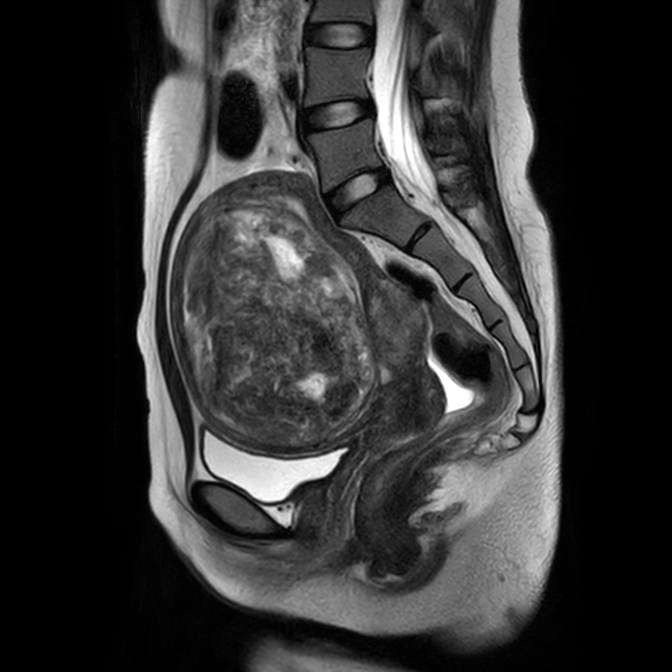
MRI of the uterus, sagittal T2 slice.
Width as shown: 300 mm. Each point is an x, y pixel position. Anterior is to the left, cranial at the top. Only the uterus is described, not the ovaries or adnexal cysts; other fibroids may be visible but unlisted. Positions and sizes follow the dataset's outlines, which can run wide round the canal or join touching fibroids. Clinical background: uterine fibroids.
The slice passes through the endometrial canal. Two fibroids are recorded on this image. Fibroid 1: 113 x 88 mm, transmural (submucosal/subserosal), in the anterior uterine body, heterogeneous T2 signal. Fibroid 2: 43 x 25 mm, transmural (submucosal/subserosal), low in the posterior body, near the isthmus, intermediate T2 signal. Fibroid 1 spans the myometrium from the endometrium to the serosa.
[{"name": "cervical stroma", "at": "(406, 406)"}, {"name": "endometrium", "at": "(295, 205)"}, {"name": "canal at the isthmus", "at": "(386, 376)"}, {"name": "fibroid 1", "at": "(274, 317)"}, {"name": "fibroid 2", "at": "(398, 328)"}]